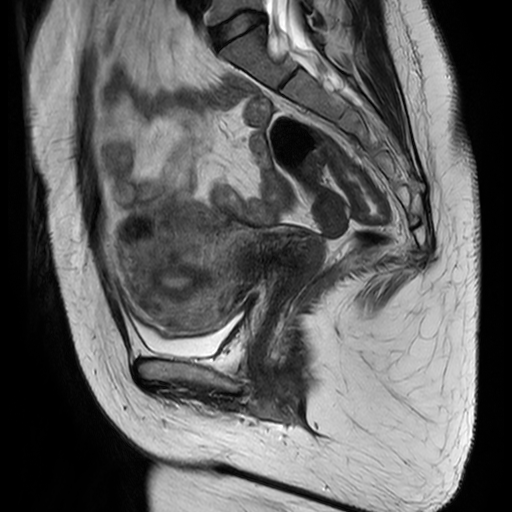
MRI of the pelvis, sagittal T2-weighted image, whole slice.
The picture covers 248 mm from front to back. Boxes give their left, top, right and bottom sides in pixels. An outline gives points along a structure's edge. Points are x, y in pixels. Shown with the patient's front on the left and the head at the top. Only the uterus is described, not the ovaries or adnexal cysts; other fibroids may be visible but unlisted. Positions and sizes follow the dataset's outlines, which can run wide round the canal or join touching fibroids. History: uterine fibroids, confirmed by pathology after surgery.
The plane lies through the body of the uterus and its endometrium. Three fibroids are recorded on this image. Fibroid 1: 20 x 14 mm, intramural/subserosal, in the posterior fundus, T2 hypointense to the myometrium. Fibroid 2: 10 x 8 mm, intramural, high in the posterior body, near the fundus, T2 isointense to the myometrium. Fibroid 3: 6 x 4 mm, intramural, in the posterior body just below the fundus. Fibroid 1 lies mostly within the myometrium and has a subserosal part. Fibroid 1 lies 20 mm from the endometrium.
The uterus with any fibroids occupies outline (180, 205) (198, 205) (249, 226) (309, 229) (322, 246) (319, 268) (307, 279) (254, 285) (220, 320) (207, 326) (163, 326) (144, 314) (129, 294) (115, 229) (125, 215).
The endometrium lies at box left=160, top=275, right=190, bottom=286.
Fibroid 1: outline (125, 215) (147, 215) (150, 217) (152, 227) (149, 235) (143, 239) (118, 239) (115, 235) (116, 224).
Fibroid 2 is seen at box left=158, top=221, right=172, bottom=240.
Fibroid 3 occupies box left=171, top=253, right=176, bottom=262.